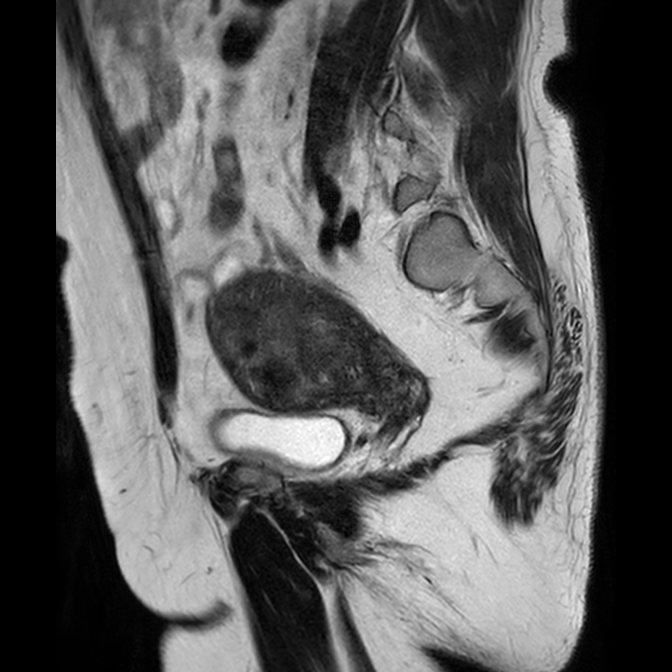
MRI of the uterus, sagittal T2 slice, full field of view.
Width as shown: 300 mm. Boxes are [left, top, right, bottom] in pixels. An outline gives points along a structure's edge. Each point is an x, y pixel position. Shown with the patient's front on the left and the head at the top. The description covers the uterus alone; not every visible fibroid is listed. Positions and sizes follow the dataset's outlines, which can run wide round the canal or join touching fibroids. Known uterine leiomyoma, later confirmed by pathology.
The slice passes through the myometrium, with the endometrium out of plane. At least two leiomyomas are seen. Leiomyoma 1 at (328, 354): 53 x 32 mm, heterogeneous T2 signal. Leiomyoma 2 at (243, 345): 16 x 11 mm, intramural, T2 isointense to the myometrium. Leiomyoma 1 is larger on neighboring slices.